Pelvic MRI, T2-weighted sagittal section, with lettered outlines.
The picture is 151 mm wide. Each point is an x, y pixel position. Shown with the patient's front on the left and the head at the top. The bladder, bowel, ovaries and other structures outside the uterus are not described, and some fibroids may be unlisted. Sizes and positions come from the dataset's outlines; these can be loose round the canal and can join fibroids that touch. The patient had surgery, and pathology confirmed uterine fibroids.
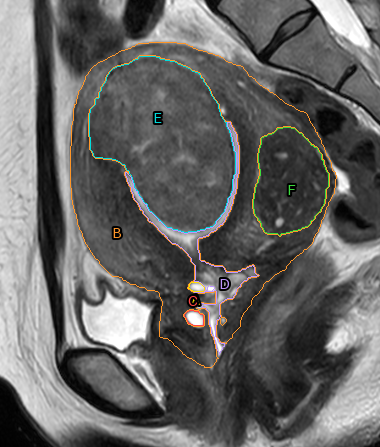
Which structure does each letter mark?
A: nabothian cyst
B: myometrium and cervical stroma
C: nabothian cyst
D: endometrial and endocervical canal
E: fibroid 1
F: fibroid 2
The plane lies through the endometrial and endocervical canals. At least two fibroids are seen. Fibroid 1 at (159, 119): 7.4 x 5.3 cm, submucosal. Fibroid 2 at (291, 191): 4.3 x 3.0 cm, intramural, reaching the serosa, T2 hypointense to the myometrium. At least five nabothian cysts are seen, the largest 9 mm.